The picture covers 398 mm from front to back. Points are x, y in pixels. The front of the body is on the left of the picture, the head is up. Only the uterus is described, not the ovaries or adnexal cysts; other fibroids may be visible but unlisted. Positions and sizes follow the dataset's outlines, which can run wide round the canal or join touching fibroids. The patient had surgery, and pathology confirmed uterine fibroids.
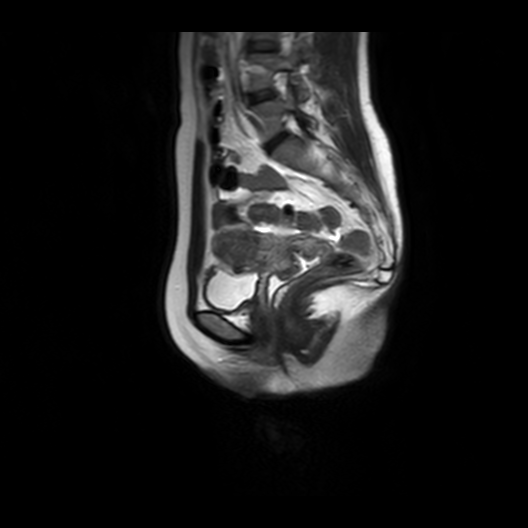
MRI of the uterus, T2-weighted sagittal image, whole slice.
Level: through the endocervical canal, with the endometrium out of plane. A subserosal leiomyoma measures 9 x 8 mm.
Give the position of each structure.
The myometrium is seen at (252, 248).
The endocervical canal lies at (304, 263).
Leiomyoma: (237, 268).